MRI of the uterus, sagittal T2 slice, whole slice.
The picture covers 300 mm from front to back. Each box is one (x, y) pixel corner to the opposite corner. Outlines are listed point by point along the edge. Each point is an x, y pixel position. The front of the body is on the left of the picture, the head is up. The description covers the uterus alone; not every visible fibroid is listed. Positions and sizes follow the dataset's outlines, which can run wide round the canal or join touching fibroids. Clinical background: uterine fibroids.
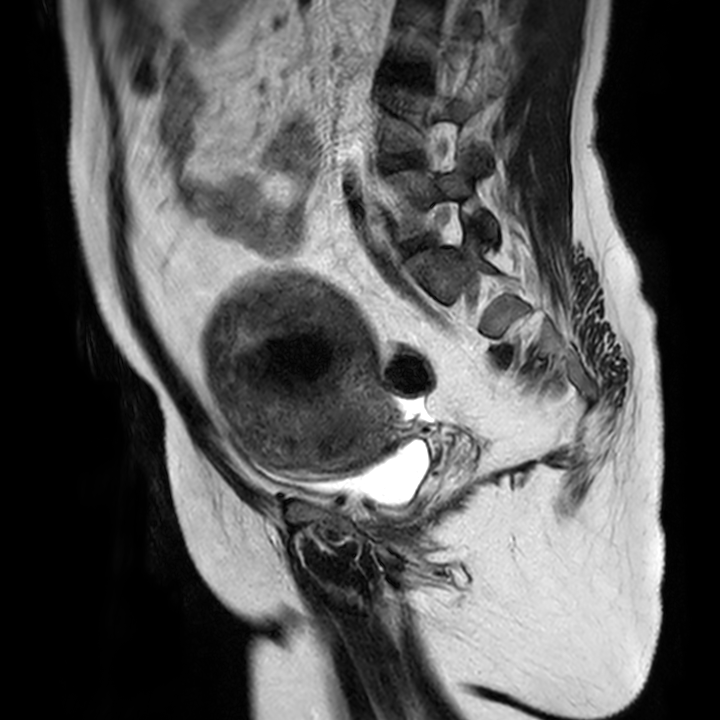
This image runs through the lateral part of the uterus. There is a 4.6 x 2.9 cm leiomyoma. It is larger on neighboring slices. It is hypointense to the myometrium on T2.
The whole uterus occupies box (202, 270) to (394, 474).
Leiomyoma: box (239, 334) to (346, 397).